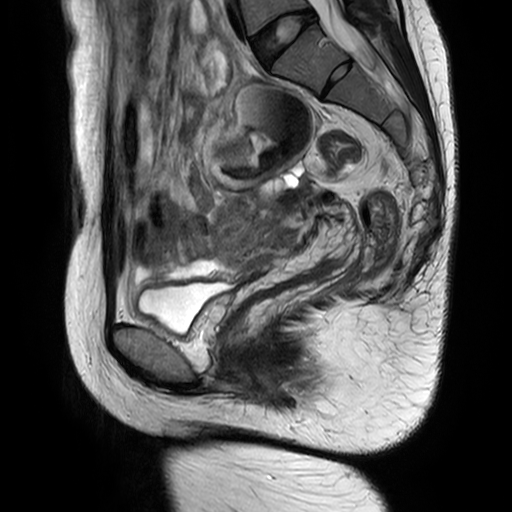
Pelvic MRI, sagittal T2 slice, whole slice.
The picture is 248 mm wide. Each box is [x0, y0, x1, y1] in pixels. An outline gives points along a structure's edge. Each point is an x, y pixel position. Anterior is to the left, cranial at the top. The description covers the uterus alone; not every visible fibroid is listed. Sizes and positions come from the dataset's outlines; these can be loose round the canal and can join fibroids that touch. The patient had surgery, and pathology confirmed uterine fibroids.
The slice passes through the lateral part of the uterus.
Positions:
- Whole uterus: outline 231,197 241,197 259,207 274,210 281,224 298,229 295,245 257,251 235,268 222,264 211,239 212,218 222,202